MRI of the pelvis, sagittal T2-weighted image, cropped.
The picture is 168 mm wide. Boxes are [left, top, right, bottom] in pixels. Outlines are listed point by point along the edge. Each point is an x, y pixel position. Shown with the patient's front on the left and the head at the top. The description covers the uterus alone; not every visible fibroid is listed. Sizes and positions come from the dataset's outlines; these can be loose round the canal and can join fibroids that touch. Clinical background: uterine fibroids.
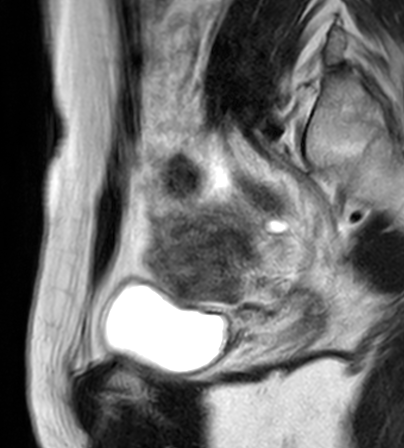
The plane lies through the lateral part of the uterus.
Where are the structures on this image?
The uterus is seen at box [143, 209, 255, 301].